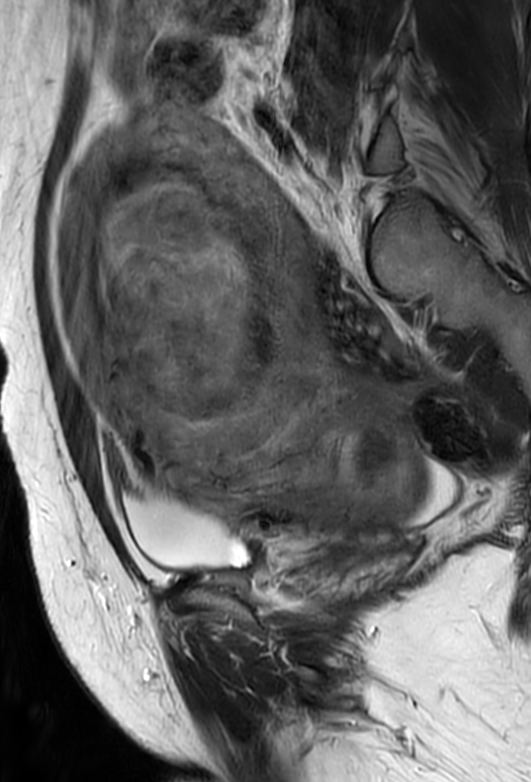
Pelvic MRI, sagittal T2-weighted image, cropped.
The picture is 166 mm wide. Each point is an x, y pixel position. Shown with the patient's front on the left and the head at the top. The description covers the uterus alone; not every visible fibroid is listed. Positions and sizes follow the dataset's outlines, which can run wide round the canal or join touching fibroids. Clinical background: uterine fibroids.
The slice passes through the lateral part of the uterus. Two fibroids are recorded on this image. Fibroid 1: 82 x 53 mm, intramural, T2 isointense to the myometrium. Fibroid 2: 20 x 15 mm.
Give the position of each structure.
The myometrium lies at (281, 459).
Fibroid 1 lies at (184, 305).
Fibroid 2: (373, 453).